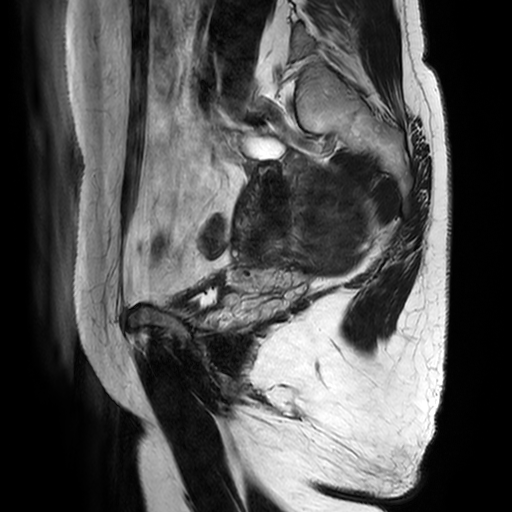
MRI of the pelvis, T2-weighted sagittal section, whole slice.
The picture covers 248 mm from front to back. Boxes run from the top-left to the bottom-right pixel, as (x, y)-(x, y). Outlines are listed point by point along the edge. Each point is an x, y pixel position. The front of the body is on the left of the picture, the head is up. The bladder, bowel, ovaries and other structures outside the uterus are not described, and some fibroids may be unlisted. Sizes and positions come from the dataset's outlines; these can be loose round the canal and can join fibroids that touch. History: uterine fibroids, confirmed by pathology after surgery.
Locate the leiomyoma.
Box (301, 176)-(362, 265).
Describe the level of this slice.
Level: through the lateral part of the uterus.
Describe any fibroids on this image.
There is a 4.5 x 3.1 cm leiomyoma. This slice cuts it off-center.